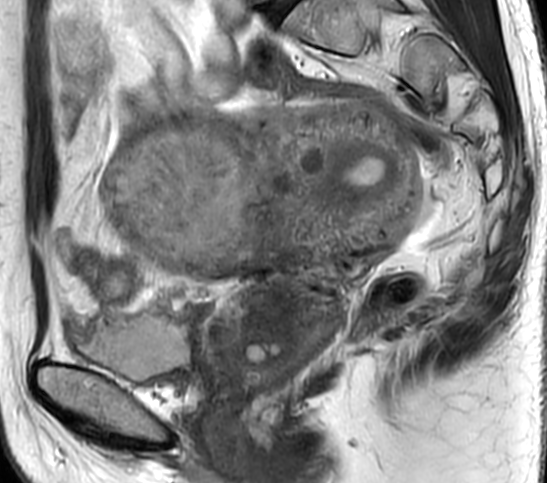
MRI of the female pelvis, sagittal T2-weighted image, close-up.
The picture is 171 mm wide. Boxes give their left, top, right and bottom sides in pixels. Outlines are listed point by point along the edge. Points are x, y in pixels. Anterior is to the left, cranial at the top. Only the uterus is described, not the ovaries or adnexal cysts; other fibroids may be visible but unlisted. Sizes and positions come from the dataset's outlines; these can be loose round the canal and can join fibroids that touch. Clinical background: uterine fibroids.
The plane lies through the endometrial canal. Three myomas are recorded on this image. Myoma 1 at (186, 195): 4.5 x 4.0 cm, low in the anterior body, near the isthmus. Myoma 2 at (312, 159): 9 x 8 mm, intramural, high in the anterior body, near the fundus. Myoma 3 at (281, 182): 7 x 5 mm, intramural, in the anterior body. Myoma 1 is larger on neighboring slices. There are nabothian cysts, up to 6 mm.